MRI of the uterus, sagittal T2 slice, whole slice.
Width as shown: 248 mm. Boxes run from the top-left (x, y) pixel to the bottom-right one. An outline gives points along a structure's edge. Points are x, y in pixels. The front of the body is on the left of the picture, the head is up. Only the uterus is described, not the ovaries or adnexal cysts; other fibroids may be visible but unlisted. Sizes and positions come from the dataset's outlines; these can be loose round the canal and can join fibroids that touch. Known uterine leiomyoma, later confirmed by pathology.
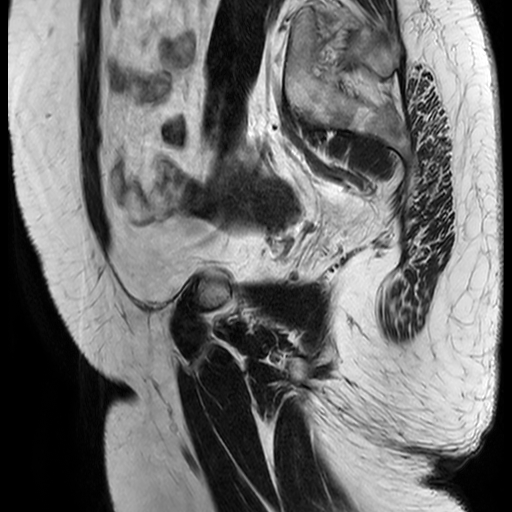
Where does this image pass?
The slice passes through the lateral part of the uterus, away from the endometrium.
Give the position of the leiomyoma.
Box (253, 187) to (292, 224).
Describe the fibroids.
There is a 2.1 x 1.9 cm intramural leiomyoma at (272, 205). It is T2 hypointense to the myometrium.